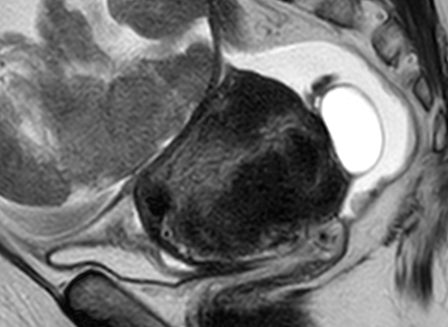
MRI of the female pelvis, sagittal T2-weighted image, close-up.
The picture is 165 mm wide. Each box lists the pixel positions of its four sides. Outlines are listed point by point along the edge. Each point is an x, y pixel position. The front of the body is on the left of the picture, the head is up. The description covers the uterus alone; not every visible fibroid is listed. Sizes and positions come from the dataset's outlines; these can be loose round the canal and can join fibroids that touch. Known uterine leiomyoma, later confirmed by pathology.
This image runs through the canal at the isthmus. This slice shows at least three leiomyomas. Leiomyoma 1: 42 x 35 mm. Leiomyoma 2: 29 x 22 mm, intramural/subserosal. Leiomyoma 3: 12 x 10 mm, intramural. All are hypointense to the myometrium on T2.
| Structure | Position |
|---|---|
| uterus with any fibroids | outline (234, 71) (276, 79) (297, 94) (324, 127) (342, 196) (327, 217) (310, 220) (281, 245) (237, 266) (213, 269) (151, 240) (135, 192) (139, 179) |
| canal at the isthmus | outline (203, 231) (203, 232) (207, 236) (207, 237) (208, 238) (212, 240) (214, 242) (214, 243) (213, 243) (212, 242) (209, 242) (204, 238) (204, 237) (203, 236) |
| leiomyoma 1 | outline (292, 130) (317, 136) (341, 179) (341, 201) (322, 219) (265, 219) (232, 191) (235, 169) (274, 136) |
| leiomyoma 2 | outline (243, 74) (264, 76) (281, 82) (297, 94) (300, 103) (292, 106) (281, 122) (263, 133) (252, 134) (235, 128) (225, 116) (223, 95) (226, 85) |
| leiomyoma 3 | outline (153, 184) (162, 185) (167, 191) (167, 207) (159, 214) (153, 213) (142, 198) (144, 190) |